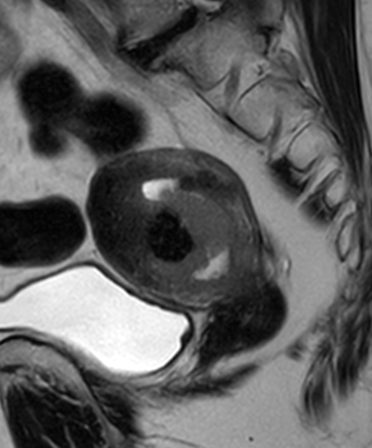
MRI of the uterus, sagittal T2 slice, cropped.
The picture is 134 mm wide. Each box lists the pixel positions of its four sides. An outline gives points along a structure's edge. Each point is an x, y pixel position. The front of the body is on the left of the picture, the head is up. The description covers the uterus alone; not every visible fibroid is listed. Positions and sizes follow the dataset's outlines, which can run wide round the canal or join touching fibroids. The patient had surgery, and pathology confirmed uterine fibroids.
The slice passes through the uterine canal. At least two leiomyomas are seen. Leiomyoma 1: 2.1 x 1.6 cm. Leiomyoma 2: 1.4 x 0.7 cm. Both are hypointense to the myometrium on T2.
[{"name": "whole uterus", "at": "box left=86, top=147, right=287, bottom=356"}, {"name": "uterine canal (part 1)", "at": "box left=194, top=251, right=227, bottom=278"}, {"name": "uterine canal (part 2)", "at": "box left=143, top=178, right=177, bottom=199"}, {"name": "leiomyoma 1", "at": "box left=148, top=207, right=191, bottom=261"}, {"name": "leiomyoma 2", "at": "box left=180, top=170, right=216, bottom=188"}]